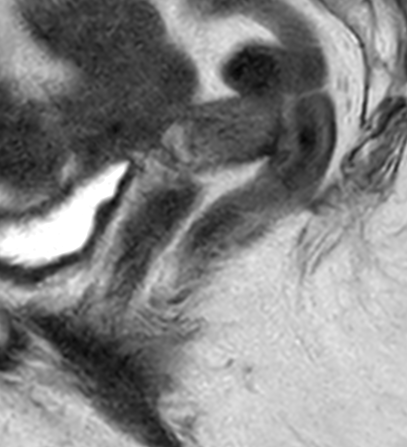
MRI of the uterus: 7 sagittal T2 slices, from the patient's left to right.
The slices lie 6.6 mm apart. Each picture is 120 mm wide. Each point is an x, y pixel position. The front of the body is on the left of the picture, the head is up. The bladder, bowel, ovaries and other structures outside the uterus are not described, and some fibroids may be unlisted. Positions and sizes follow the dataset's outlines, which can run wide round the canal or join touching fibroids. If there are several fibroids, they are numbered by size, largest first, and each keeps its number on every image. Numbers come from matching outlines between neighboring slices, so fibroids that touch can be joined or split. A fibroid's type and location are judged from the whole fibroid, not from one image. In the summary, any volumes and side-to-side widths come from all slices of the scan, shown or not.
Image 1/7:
The plane lies through the left lateral part of the uterus.
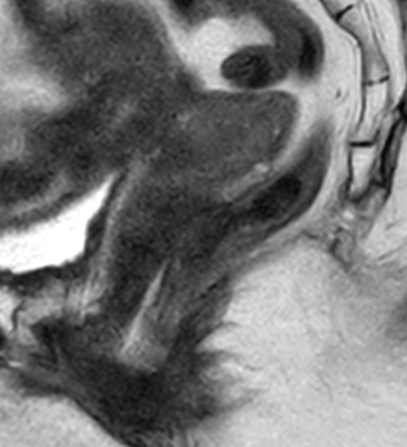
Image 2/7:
The slice passes through the left lateral part of the uterus.
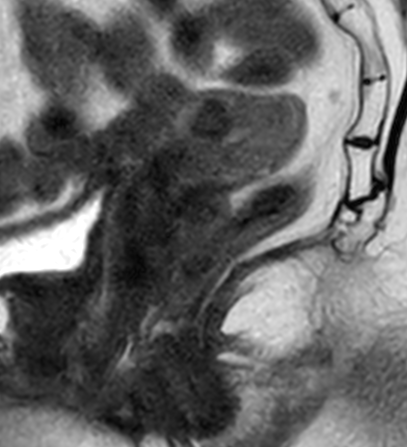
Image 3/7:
The slice passes through the edge of the endometrial canal. One fibroid is recorded on this image. Fibroid 2 at (209, 118): 14 x 10 mm, in the anterior uterine body, T2 hypointense to the myometrium.
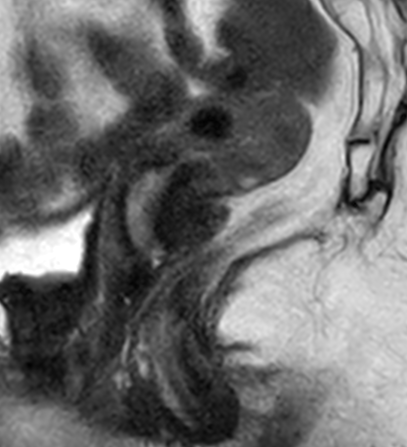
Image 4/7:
Level: through the endometrial and endocervical canals. One fibroid is recorded on this image. Fibroid 2 at (209, 123): 14 x 10 mm, in the anterior body, T2 hypointense to the myometrium.
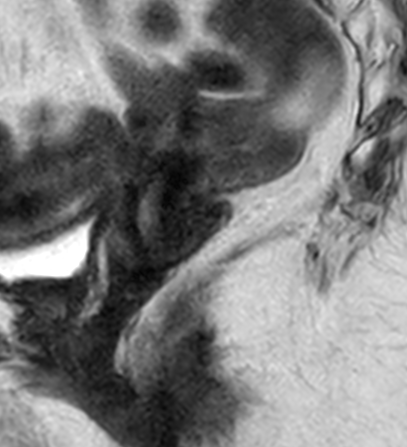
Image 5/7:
This image runs through the endocervical canal and the edge of the endometrial canal. At least one fibroid is seen. Fibroid 2 at (190, 118): 10 x 8 mm, in the anterior uterine body.
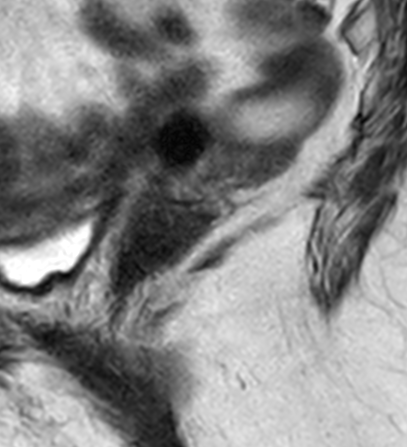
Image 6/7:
Level: through the myometrium beside the endometrial canal. One fibroid is recorded on this image. Fibroid 1 at (181, 140): 20 x 18 mm, subserosal, T2 hypointense to the myometrium.
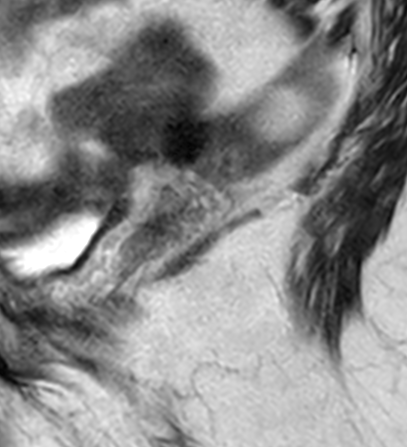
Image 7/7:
This image runs through a fibroid, away from the endometrium. One fibroid is recorded on this image. Fibroid 1 at (182, 141): 17 x 16 mm, subserosal, T2 hypointense to the myometrium.
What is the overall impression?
- Retroverted uterus.
- With any fibroids the uterus measures about 78 x 40 x 46 mm (two sagittal diameters x width) and 60 mL.
- There are at least two fibroids.
- Fibroid 1, the largest (image 6): 20 x 18 mm, subserosal, T2 hypointense to the myometrium.
- Fibroid 2 (image 3): 14 x 10 mm, in the anterior uterine body, T2 hypointense to the myometrium.
- Pathology after surgery confirmed uterine fibroids.